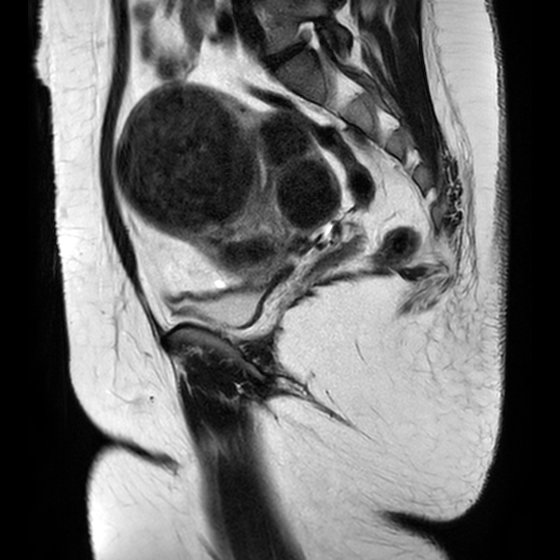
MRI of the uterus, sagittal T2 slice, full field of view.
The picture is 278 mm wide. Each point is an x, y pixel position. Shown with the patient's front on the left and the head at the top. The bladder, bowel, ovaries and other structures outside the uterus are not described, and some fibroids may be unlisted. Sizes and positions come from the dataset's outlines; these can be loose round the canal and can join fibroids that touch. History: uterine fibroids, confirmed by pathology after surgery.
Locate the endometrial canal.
(258, 155).
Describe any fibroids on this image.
This slice shows at least four fibroids. Fibroid 1 at (182, 160): 7.6 x 6.8 cm, transmural (submucosal/subserosal), in the fundus. Fibroid 2 at (305, 195): 3.5 x 3.0 cm, in the posterior uterine body. Fibroid 3 at (284, 138): 2.8 x 2.6 cm, at the posterior fundus. Fibroid 4 at (243, 253): 2.7 x 1.5 cm, intramural, low in the anterior body, near the isthmus. All are hypointense to the myometrium on T2. Fibroid 1 takes up nearly the full thickness of the myometrium, from endometrium to serosa.
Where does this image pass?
The slice passes through the body of the uterus and its endometrium.